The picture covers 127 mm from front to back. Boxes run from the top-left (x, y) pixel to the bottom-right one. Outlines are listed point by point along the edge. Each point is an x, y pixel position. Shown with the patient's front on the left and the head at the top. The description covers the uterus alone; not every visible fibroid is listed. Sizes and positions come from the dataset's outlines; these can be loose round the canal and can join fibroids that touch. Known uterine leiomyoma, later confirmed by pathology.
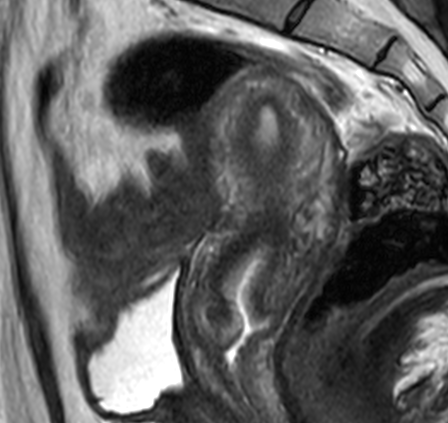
MRI of the female pelvis, sagittal T2-weighted image, cropped.
The plane lies through the endometrial and endocervical canals. In this plane the uterus measures 81 x 42 mm.
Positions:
- Uterus: outline 260,65 298,82 327,123 339,161 337,221 301,288 219,346 188,312 195,264 224,209 200,135 217,93
- Endocervical canal: outline 260,243 271,243 274,252 252,284 248,300 255,318 243,324 224,291 224,276
- Endometrial canal: outline 269,101 277,117 279,149 265,166 255,156 252,132 260,122 262,105